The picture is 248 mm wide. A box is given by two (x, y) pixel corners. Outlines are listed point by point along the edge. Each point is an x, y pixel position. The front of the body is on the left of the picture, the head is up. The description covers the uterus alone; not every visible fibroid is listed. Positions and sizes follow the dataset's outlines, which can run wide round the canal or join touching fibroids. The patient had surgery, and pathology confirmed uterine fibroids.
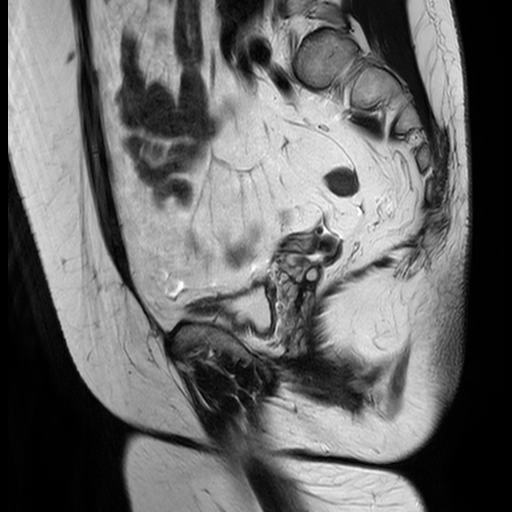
MRI of the female pelvis, T2-weighted sagittal image, whole slice.
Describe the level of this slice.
The slice passes through fibroid tissue at the edge of the uterus.
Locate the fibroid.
Box (320, 239)-(331, 250).
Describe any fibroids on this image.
A fibroid at (325, 245) measures 7 x 6 mm. This slice cuts it off-center.